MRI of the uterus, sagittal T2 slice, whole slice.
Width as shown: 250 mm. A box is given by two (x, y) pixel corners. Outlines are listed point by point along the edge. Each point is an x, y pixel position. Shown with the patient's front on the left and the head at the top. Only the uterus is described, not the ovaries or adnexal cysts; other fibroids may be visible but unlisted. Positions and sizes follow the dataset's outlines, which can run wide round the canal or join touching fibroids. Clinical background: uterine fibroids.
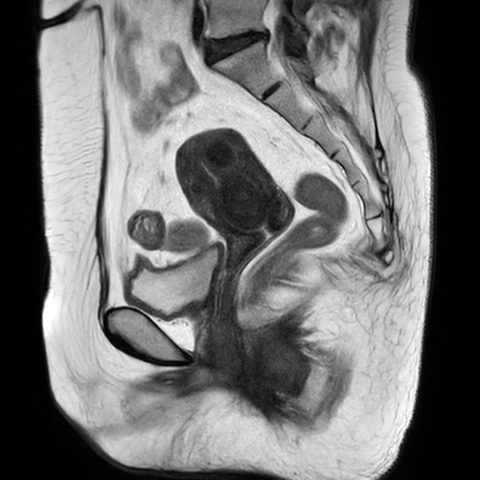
The slice passes through the endocervical canal and the edge of the endometrial canal. At least three myomas are seen. Myoma 1: 29 x 24 mm, T2 hypointense to the myometrium. Myoma 2: 16 x 13 mm, intramural, in the posterior fundus, T2 hypointense to the myometrium. Myoma 3: 8 x 8 mm, intramural, in the anterior body.
The whole uterus lies at outline (223, 130) (239, 133) (291, 206) (286, 226) (264, 239) (225, 240) (201, 216) (179, 182) (179, 146) (194, 136).
The endocervical canal occupies outline (267, 211) (267, 225) (272, 231) (272, 233) (267, 236) (263, 236) (263, 234) (260, 231) (244, 232) (231, 225) (224, 217) (233, 226) (241, 230) (252, 230) (258, 228) (264, 222).
The endometrium is seen at outline (201, 162) (214, 176) (218, 178) (218, 187) (216, 189) (214, 189) (213, 180) (209, 177) (201, 164).
Myoma 1 is seen at outline (232, 179) (249, 182) (264, 200) (264, 219) (258, 227) (241, 229) (233, 225) (222, 214) (218, 206) (217, 191).
Myoma 2: outline (218, 140) (222, 140) (230, 147) (233, 155) (234, 160) (225, 165) (215, 164) (208, 157) (207, 148) (210, 143).
Myoma 3 lies at box (192, 179)-(206, 193).